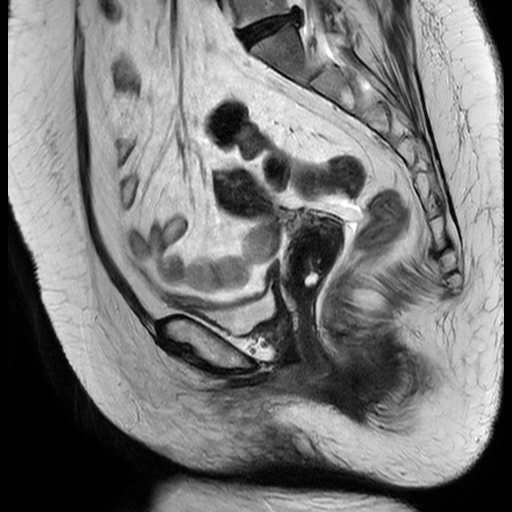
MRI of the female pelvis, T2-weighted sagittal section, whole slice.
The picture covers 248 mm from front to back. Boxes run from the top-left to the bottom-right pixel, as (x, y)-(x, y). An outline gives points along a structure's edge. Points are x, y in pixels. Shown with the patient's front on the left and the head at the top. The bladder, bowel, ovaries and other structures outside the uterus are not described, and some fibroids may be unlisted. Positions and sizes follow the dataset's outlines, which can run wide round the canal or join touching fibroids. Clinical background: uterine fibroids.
Level: through the cervix and its canal but beside the endometrium. There are nabothian cysts, up to 8 mm.
The uterus (part 1) lies at outline (313, 228) (334, 232) (339, 251) (311, 301) (301, 302) (287, 291) (286, 274) (293, 242).
The uterus (part 2) is seen at outline (234, 170) (246, 170) (254, 178) (270, 200) (270, 213) (243, 218) (223, 211) (215, 198) (213, 175).
The endocervical canal is seen at box (303, 252)-(319, 278).
Nabothian cyst 1 occupies box (305, 271)-(317, 285).
Nabothian cyst 2 lies at box (317, 259)-(321, 263).